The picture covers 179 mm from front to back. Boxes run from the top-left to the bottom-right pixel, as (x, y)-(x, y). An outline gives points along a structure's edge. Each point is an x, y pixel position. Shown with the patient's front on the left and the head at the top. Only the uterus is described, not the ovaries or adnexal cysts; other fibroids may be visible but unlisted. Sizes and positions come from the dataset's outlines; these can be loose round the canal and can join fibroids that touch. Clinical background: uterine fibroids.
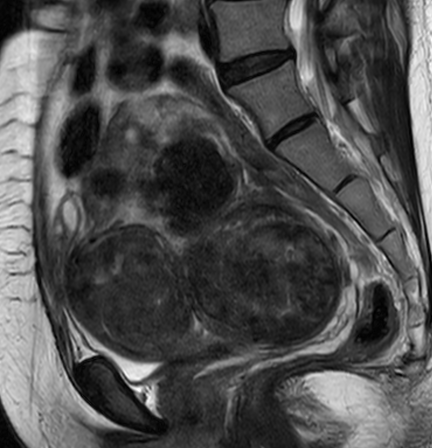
MRI of the uterus, T2-weighted sagittal section, cropped.
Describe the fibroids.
Four fibroids are recorded on this image. Fibroid 1 at (265, 274): 64 x 54 mm. Fibroid 2 at (123, 283): 57 x 45 mm, intramural/subserosal, in the anterior uterine body, T2 hypointense to the myometrium. Fibroid 3 at (192, 181): 42 x 40 mm, in the posterior uterine body, T2 hypointense to the myometrium. Fibroid 4 at (105, 182): 16 x 14 mm, high in the anterior body, near the fundus, T2 hypointense to the myometrium.
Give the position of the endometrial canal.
Box (125, 129)-(137, 144).
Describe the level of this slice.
The plane lies through the edge of the endometrial canal.